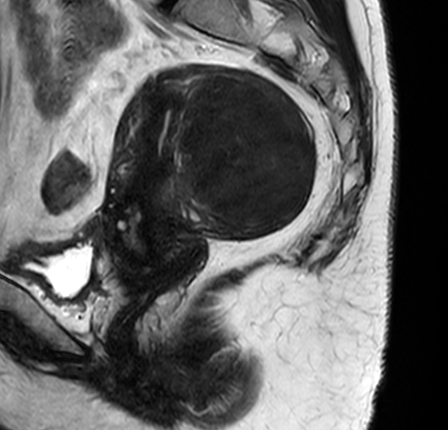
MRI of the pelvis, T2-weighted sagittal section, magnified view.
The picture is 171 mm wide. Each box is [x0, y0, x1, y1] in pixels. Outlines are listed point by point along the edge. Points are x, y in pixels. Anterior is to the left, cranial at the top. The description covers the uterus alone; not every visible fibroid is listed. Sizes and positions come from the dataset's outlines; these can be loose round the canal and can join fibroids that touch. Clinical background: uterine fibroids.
The slice passes through the body of the uterus and its endometrium. A 6.8 x 5.6 cm leiomyoma is seen in the posterior body. It is T2 isointense to the myometrium. A 3 mm nabothian cyst is seen.
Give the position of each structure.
The whole uterus occupies outline 206,65 254,71 301,109 316,145 310,193 289,222 249,240 201,231 180,202 187,237 173,256 149,270 117,272 104,235 104,203 118,123 147,81.
The endocervical canal lies at box [128, 211, 141, 248].
The endometrial canal lies at outline 168,110 170,110 170,114 169,116 166,131 163,140 160,159 159,154 159,137 164,130 165,114.
The leiomyoma occupies outline 218,65 254,71 273,83 315,133 316,161 302,209 284,226 249,240 201,231 183,204 174,173 184,102 199,78.
The nabothian cyst lies at box [118, 222, 125, 227].